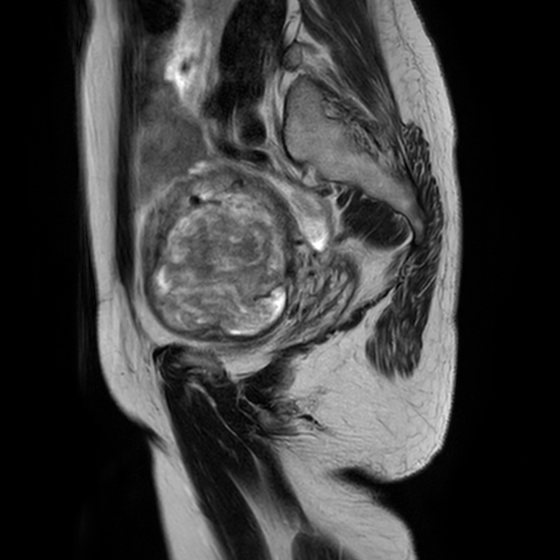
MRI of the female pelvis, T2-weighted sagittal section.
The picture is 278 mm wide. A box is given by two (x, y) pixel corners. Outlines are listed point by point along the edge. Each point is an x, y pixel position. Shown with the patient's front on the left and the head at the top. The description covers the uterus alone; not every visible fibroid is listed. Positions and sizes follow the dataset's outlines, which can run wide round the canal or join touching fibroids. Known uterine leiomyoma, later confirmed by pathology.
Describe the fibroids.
A leiomyoma measures 7.8 x 7.0 cm. It has intermediate T2 signal.
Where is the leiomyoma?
Box (148, 191)-(286, 337).
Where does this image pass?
Level: through the lateral part of the uterus.